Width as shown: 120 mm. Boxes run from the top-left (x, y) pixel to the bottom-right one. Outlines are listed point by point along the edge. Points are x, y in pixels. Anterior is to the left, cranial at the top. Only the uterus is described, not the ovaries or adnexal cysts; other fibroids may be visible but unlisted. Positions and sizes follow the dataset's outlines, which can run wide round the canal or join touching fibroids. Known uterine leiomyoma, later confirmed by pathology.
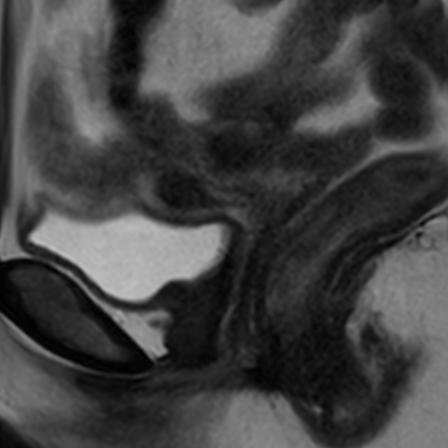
MRI of the uterus, T2-weighted sagittal section.
Level: through the lateral part of the uterus, away from the endometrium. This slice shows at least two fibroids. Fibroid 1: 17 x 12 mm. Fibroid 2: 14 x 14 mm. Both are T2 hypointense to the myometrium.
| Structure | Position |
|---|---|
| whole uterus | box (154, 119) to (269, 210) |
| fibroid 1 | box (154, 169) to (212, 210) |
| fibroid 2 | box (207, 130) to (256, 173) |